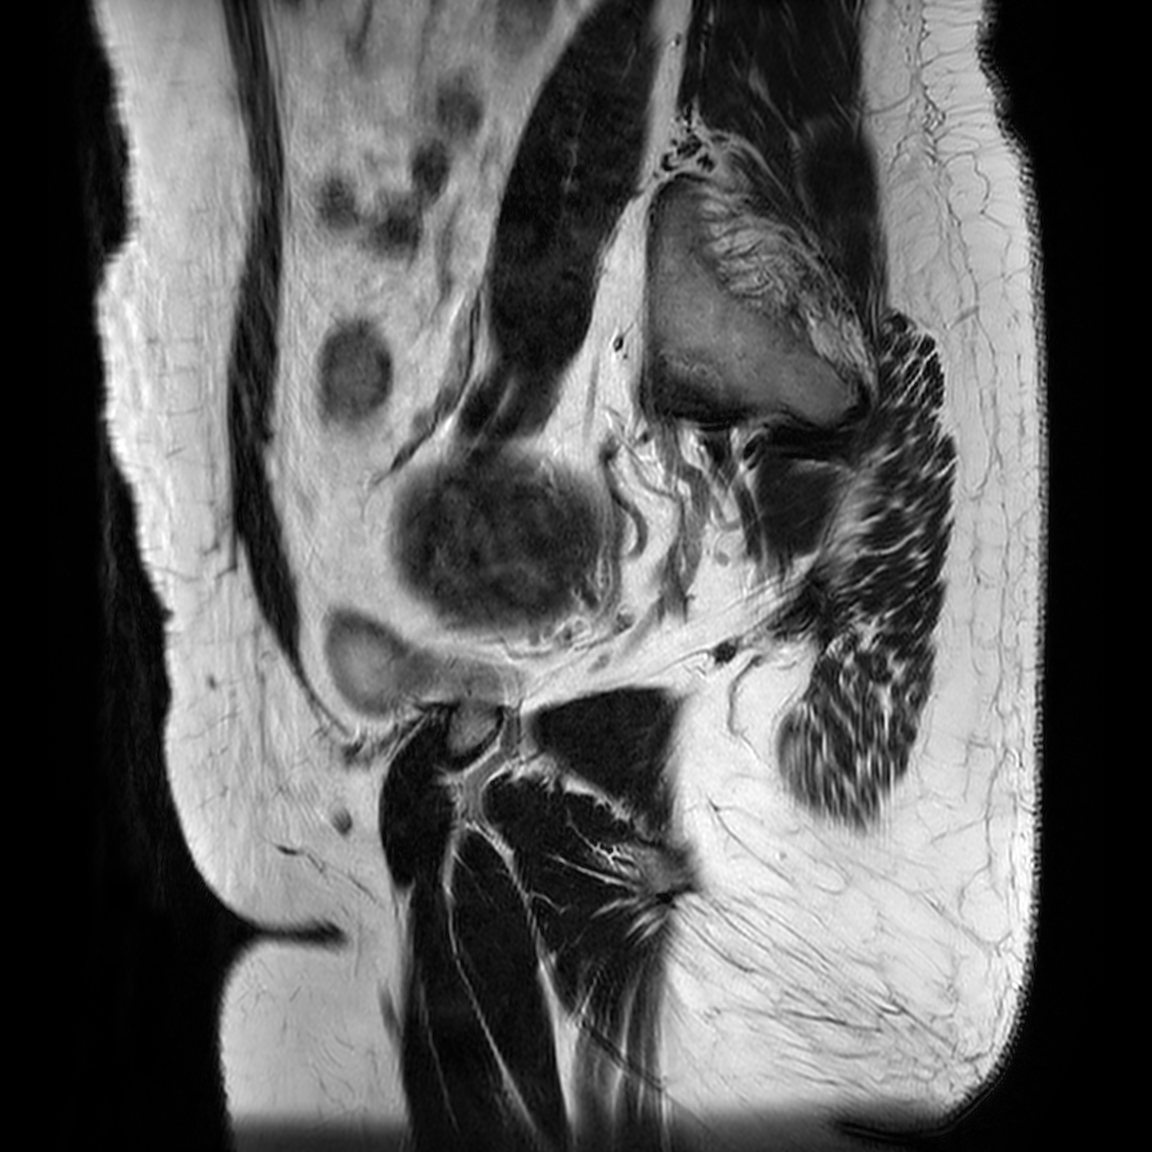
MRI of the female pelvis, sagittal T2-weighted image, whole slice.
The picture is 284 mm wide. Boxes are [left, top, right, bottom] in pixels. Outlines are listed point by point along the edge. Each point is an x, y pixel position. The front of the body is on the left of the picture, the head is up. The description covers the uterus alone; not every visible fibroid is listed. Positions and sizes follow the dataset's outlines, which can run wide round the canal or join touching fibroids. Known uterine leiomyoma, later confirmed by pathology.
This image runs through fibroid tissue at the edge of the uterus. A myoma measures 54 x 44 mm. It has heterogeneous T2 signal.